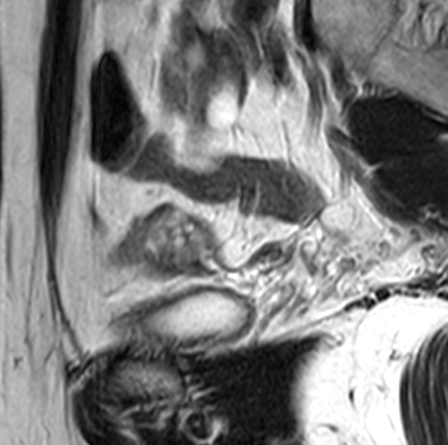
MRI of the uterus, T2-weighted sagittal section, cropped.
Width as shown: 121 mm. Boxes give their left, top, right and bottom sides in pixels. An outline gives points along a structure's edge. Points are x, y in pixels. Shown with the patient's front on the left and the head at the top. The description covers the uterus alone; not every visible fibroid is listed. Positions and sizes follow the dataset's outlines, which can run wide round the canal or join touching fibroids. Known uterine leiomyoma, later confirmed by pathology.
Level: through the lateral part of the uterus.
The whole uterus is seen at outline (164, 205) (186, 209) (200, 216) (214, 231) (216, 259) (205, 274) (142, 268) (110, 258) (119, 245).